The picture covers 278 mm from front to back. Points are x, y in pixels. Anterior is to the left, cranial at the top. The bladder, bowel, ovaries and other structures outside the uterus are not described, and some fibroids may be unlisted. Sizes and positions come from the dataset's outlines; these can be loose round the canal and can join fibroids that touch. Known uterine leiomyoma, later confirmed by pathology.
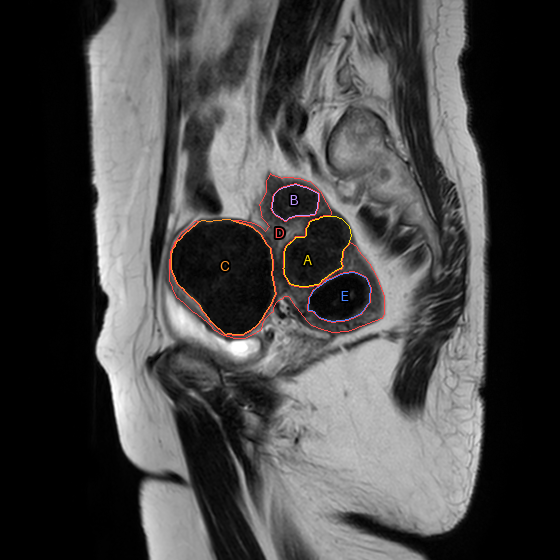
MRI of the female pelvis, T2-weighted sagittal image, with some structures outlined and lettered.
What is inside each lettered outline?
A: leiomyoma 2
B: leiomyoma 4
C: leiomyoma 1
D: myometrium
E: leiomyoma 3
This image runs through the lateral part of the uterus. This slice shows at least four leiomyomas. Leiomyoma 1 at (225, 266): 6.1 x 5.0 cm, intramural/subserosal. Leiomyoma 2 at (308, 260): 4.2 x 2.9 cm, intramural, reaching the serosa. Leiomyoma 3 at (345, 296): 3.3 x 2.3 cm, intramural. Leiomyoma 4 at (294, 200): 2.5 x 1.8 cm. All are hypointense to the myometrium on T2.